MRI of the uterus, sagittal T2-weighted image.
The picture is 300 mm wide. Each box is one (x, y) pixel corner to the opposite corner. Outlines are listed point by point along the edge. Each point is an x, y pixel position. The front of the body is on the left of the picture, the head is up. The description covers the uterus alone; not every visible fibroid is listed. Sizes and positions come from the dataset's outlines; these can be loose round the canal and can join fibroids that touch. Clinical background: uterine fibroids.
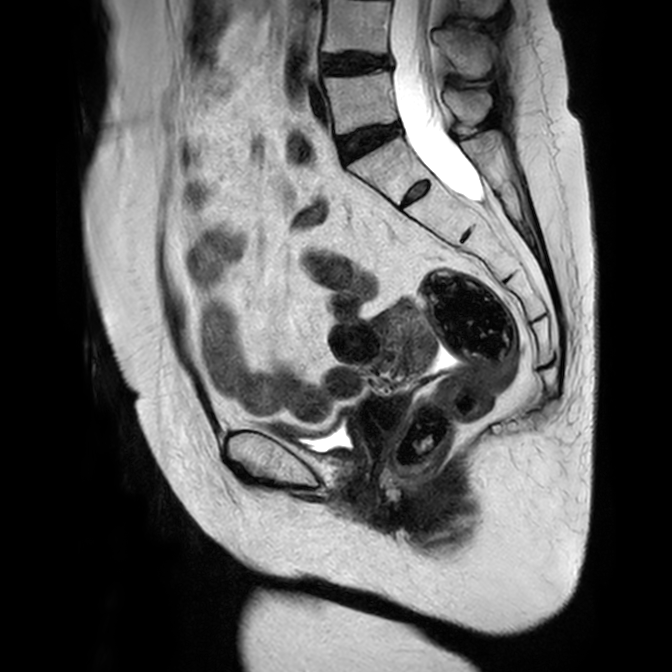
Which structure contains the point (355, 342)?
Fibroid.
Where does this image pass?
The slice passes through the cervix and its canal but beside the endometrium.
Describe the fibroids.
A fibroid at (355, 342) measures 25 x 22 mm. It is hypointense to the myometrium on T2.
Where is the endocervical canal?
Outline 370,413 372,413 373,417 382,429 389,430 395,426 394,432 385,441 383,446 381,430 371,419.